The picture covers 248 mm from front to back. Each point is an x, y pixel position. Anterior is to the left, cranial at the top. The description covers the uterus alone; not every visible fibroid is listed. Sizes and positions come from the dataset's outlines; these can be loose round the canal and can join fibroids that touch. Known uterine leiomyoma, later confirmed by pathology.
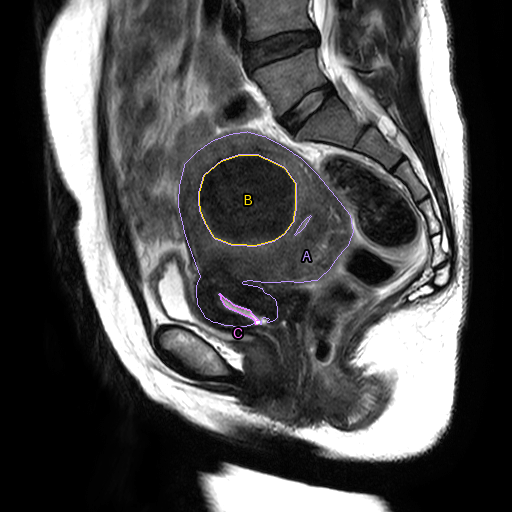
Pelvic MRI, T2-weighted sagittal section, with some structures outlined and lettered.
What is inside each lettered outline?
A: myometrium and cervical stroma
B: fibroid
C: endocervical canal
Level: through the endocervical canal and the edge of the endometrial canal. A 4.9 x 4.6 cm intramural fibroid is seen in the anterior body. It is hypointense to the myometrium on T2. At least two nabothian cysts are seen, the largest 4 mm.